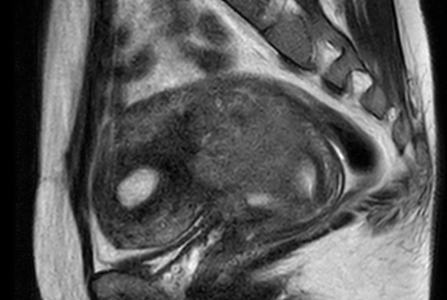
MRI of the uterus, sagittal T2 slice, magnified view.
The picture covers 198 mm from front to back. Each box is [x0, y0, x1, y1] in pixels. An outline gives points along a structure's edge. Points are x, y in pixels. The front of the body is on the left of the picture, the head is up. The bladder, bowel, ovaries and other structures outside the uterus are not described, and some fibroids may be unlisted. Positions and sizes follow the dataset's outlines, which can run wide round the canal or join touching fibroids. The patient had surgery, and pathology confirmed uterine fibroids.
The plane lies through the uterine canal. A 55 x 50 mm leiomyoma is seen. This slice cuts it off-center.
The whole uterus lies at outline 223,80 266,87 290,101 324,133 341,170 331,199 315,215 295,221 272,221 251,208 218,201 171,242 140,249 109,243 92,214 89,193 95,150 106,126 138,101.
The uterine canal (part 1) lies at outline 306,158 310,159 315,167 315,195 312,197 294,198 268,206 253,205 247,201 246,194 279,194 287,191 292,186 303,161.
The uterine canal (part 2) occupies outline 142,167 156,172 153,191 141,204 121,203 118,200 118,183 135,169.
The leiomyoma is seen at outline 231,90 273,99 296,120 306,157 287,190 228,192 210,188 195,175 190,120 204,101.